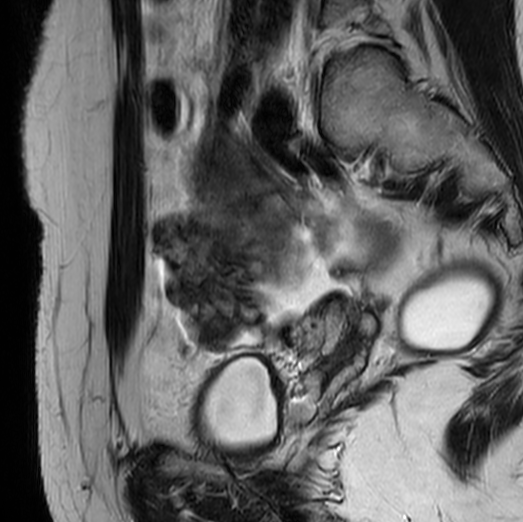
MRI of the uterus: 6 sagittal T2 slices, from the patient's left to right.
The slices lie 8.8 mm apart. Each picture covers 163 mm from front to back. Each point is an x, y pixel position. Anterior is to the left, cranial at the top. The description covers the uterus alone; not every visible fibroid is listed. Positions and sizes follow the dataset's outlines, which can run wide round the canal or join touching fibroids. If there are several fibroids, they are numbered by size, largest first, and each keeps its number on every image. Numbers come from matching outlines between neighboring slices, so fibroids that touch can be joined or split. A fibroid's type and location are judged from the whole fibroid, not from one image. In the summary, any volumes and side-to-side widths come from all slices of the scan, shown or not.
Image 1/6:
The slice passes through the left lateral part of the uterus. At least one myoma is seen. Myoma 2 at (218, 333): 13 x 12 mm, intramural/subserosal, in the anterior body just above the isthmus.
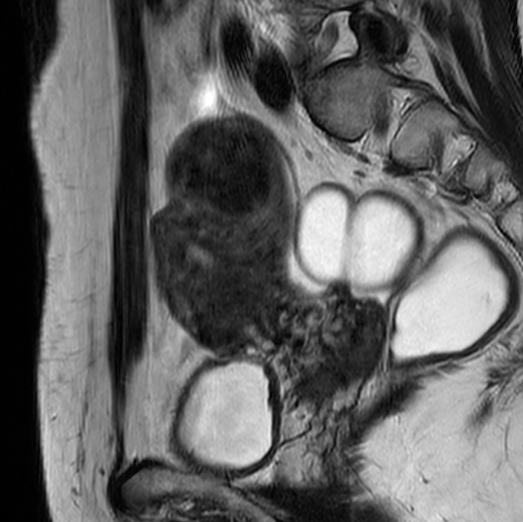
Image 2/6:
The slice passes through the body of the uterus and its endometrium. At least two myomas are seen. Myoma 1 at (224, 169): 32 x 27 mm, intramural/subserosal, in the posterior fundus. Myoma 2 at (212, 337): 14 x 8 mm, intramural/subserosal, in the anterior body just above the isthmus.
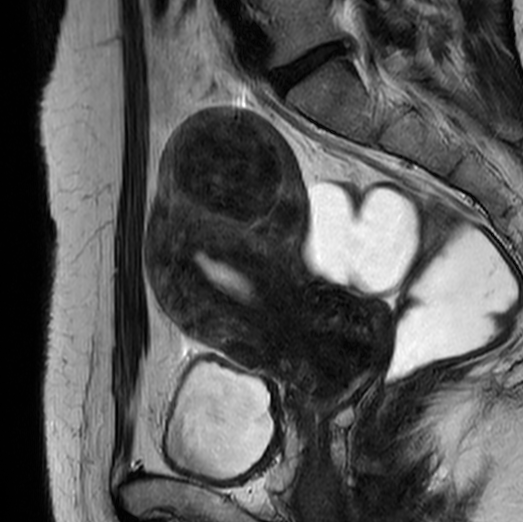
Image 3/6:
The plane lies through the endometrial canal. Two myomas are recorded on this image. Myoma 1 at (228, 169): 35 x 30 mm, intramural/subserosal, in the posterior fundus. Myoma 4 at (286, 214): 10 x 8 mm, intramural, in the posterior body, T2 hypointense to the myometrium.
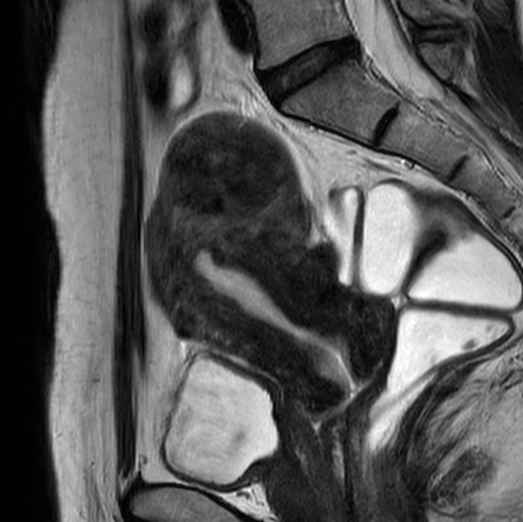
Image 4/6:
This image runs through the endometrial and endocervical canals. This slice shows at least two myomas. Myoma 1 at (226, 169): 38 x 34 mm, intramural/subserosal, in the posterior fundus. Myoma 3 at (183, 321): 12 x 9 mm, intramural/subserosal, in the anterior body, T2 isointense to the myometrium.
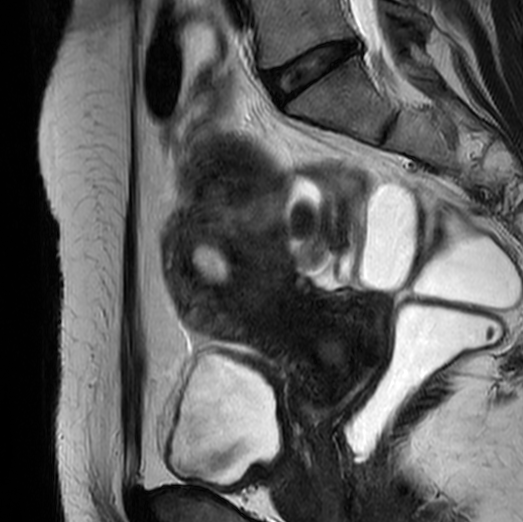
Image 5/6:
The slice passes through the endometrial and endocervical canals. At least one myoma is seen. Myoma 1 at (237, 173): 31 x 21 mm, intramural/subserosal, at the posterior fundus.
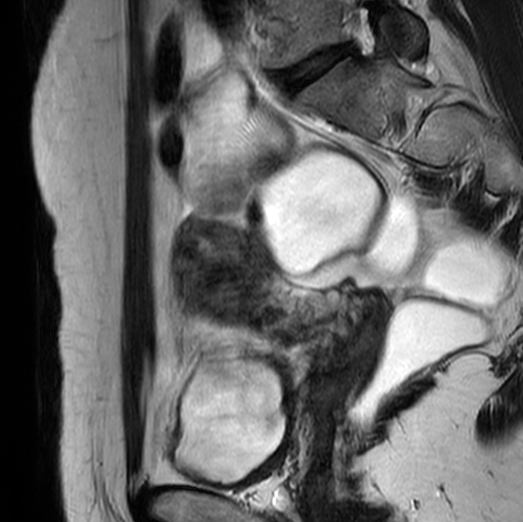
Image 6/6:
Level: through the right lateral part of the uterus.
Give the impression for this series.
The uterus is anteverted. Uterine size with any fibroids: about 101 x 68 x 53 mm, 160 mL. There are at least four myomas. Myoma 1, the largest (image 4): 38 x 34 x 40 mm, intramural/subserosal, in the posterior fundus. Myoma 3 (image 4): 12 x 9 mm, intramural/subserosal, in the anterior body, T2 isointense to the myometrium. The myomas together take up about 28 mL. Pathology after surgery confirmed uterine fibroids.